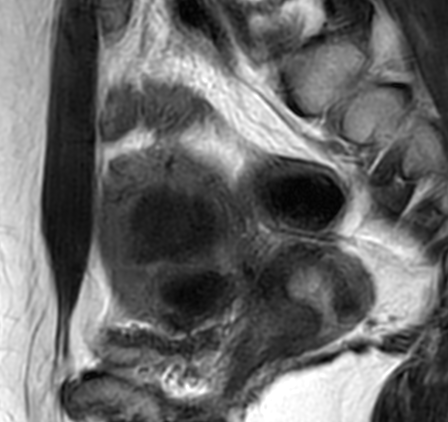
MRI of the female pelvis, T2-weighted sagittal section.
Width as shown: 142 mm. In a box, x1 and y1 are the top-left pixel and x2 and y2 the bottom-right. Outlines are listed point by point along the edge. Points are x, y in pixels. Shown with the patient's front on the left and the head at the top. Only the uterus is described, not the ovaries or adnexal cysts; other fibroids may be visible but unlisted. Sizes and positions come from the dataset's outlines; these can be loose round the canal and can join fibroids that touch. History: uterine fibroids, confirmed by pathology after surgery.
The slice passes through the cervix and its canal but beside the endometrium. Two leiomyomas are recorded on this image. Leiomyoma 1: 32 x 26 mm. Leiomyoma 2: 24 x 16 mm, intramural. Both are T2 hypointense to the myometrium. This slice cuts leiomyoma 1 off-center.
Uterus: box x1=100 y1=145 x2=373 y2=338.
Endocervical canal: box x1=287 y1=266 x2=341 y2=334.
Leiomyoma 1: box x1=129 y1=182 x2=212 y2=263.
Leiomyoma 2 is seen at box x1=161 y1=273 x2=225 y2=331.